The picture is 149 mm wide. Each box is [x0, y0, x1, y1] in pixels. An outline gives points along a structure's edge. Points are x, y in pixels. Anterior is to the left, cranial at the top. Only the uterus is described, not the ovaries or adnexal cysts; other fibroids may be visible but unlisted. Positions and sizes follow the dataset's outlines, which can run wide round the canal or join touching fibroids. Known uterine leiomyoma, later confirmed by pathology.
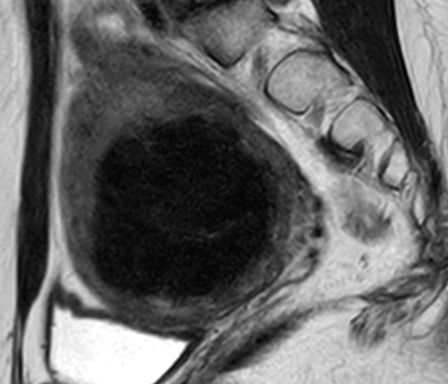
MRI of the pelvis, sagittal T2-weighted image, magnified view.
The slice passes through the lateral part of the uterus. There is a 67 x 64 mm myoma. On T2 it is hypointense relative to the myometrium.
Uterus with any fibroids: outline 117,50 148,55 238,105 283,145 308,182 315,213 307,246 269,287 218,323 162,330 133,322 104,304 73,264 59,199 67,106.
Myoma: outline 187,116 223,123 258,158 267,233 257,265 236,287 201,299 121,295 101,279 92,257 96,166 131,123.